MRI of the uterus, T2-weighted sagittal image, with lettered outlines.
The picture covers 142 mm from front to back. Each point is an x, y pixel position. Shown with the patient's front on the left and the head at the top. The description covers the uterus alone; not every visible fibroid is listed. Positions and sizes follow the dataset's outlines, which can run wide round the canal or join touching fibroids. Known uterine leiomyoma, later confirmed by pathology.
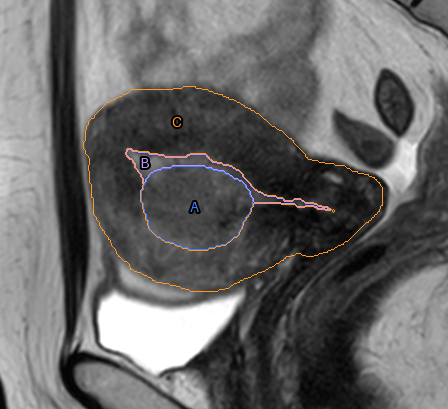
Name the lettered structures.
A: fibroid
B: endometrial and endocervical canal
C: myometrium
Level: through the body of the uterus and its endometrium. A 3.6 x 2.7 cm fibroid is seen.